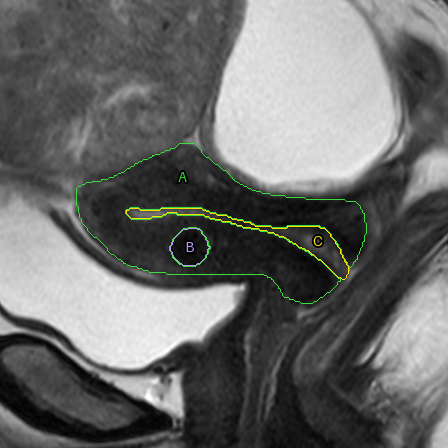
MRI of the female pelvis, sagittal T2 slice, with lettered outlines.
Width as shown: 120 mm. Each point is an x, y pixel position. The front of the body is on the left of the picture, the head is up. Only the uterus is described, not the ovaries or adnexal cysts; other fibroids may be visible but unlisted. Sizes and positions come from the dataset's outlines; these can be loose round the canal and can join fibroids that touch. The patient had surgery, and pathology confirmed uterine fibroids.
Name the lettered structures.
A: myometrium and cervical stroma
B: fibroid
C: endometrial and endocervical canal
Level: along the endocervical canal and up the endometrial canal. The uterus is anteverted. There is an 11 x 10 mm fibroid in the anterior body at (190, 246). It is hypointense to the myometrium on T2.